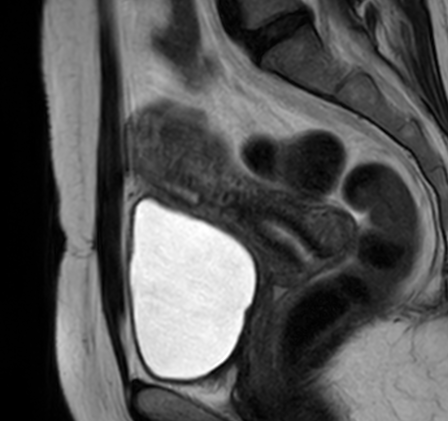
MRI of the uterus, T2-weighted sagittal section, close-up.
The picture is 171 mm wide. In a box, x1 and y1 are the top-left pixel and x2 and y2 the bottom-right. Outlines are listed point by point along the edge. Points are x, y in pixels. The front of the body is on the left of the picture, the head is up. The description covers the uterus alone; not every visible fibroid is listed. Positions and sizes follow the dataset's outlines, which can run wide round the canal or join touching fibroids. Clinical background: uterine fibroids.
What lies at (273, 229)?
Endocervical canal.
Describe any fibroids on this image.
There is an 18 x 13 mm intramural/subserosal leiomyoma at (331, 227). It lies mostly within the myometrium and has a subserosal part. It is about isointense to the myometrium on T2.
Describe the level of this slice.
Level: through the cervix and its canal but beside the endometrium.
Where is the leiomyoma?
Box x1=309 y1=212 x2=351 y2=243.